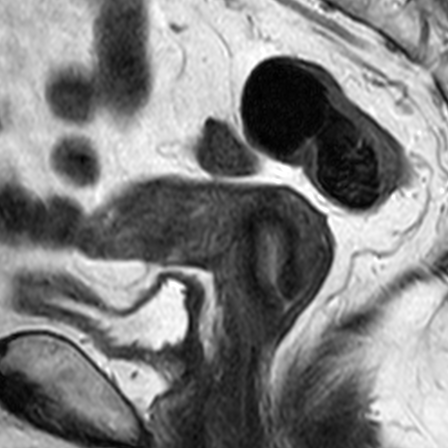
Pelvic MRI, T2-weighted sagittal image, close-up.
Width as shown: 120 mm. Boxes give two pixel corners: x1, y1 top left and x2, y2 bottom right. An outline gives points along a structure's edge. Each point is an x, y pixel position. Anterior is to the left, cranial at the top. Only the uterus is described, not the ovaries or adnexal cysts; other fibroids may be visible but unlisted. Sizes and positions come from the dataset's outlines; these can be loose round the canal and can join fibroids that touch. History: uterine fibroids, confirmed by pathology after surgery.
This image runs through the cervix and its canal but beside the endometrium.
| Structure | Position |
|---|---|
| uterus with any fibroids | box x1=78 y1=173 x2=326 y2=337 |
| endocervical canal | box x1=258 y1=224 x2=288 y2=308 |